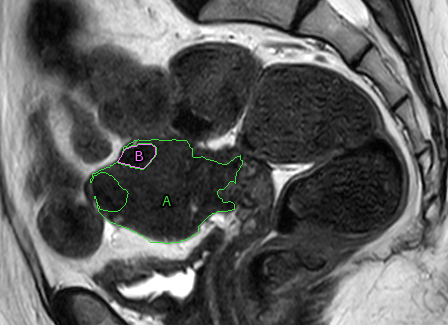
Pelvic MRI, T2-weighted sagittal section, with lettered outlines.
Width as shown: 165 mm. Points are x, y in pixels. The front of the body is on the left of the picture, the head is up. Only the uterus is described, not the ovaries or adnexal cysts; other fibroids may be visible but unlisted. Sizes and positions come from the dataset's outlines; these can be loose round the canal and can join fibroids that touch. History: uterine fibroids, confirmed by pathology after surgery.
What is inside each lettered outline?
A: myometrium
B: myoma 2
The plane lies through the lateral part of the uterus, away from the endometrium. This slice shows at least two myomas. Myoma 1 at (109, 194): 16 x 12 mm, intramural/subserosal. Myoma 2 at (139, 156): 15 x 10 mm, intramural/subserosal. Both are hypointense to the myometrium on T2.